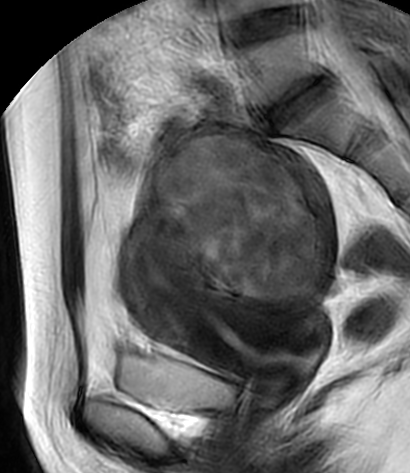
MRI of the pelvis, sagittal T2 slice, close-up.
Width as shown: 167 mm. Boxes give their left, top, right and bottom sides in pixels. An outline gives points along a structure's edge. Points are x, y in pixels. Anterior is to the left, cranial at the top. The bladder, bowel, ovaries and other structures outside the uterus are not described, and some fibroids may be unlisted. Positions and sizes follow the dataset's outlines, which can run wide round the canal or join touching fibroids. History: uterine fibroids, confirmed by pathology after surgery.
Findings: The plane lies along the endocervical canal and up the endometrial canal. Anteverted uterus. In this plane the uterus measures 117 x 97 mm, leiomyomas included. There is a 77 x 53 mm intramural leiomyoma in the posterior uterine body. It is of intermediate signal on T2.
Structures:
- Uterus: outline (203, 119) (249, 127) (303, 155) (330, 196) (337, 261) (325, 297) (308, 315) (317, 333) (316, 354) (302, 382) (283, 394) (249, 387) (149, 335) (129, 321) (115, 295) (115, 258) (138, 213) (144, 167) (170, 132)
- Endometrial and endocervical canal: outline (202, 308) (217, 314) (239, 339) (256, 351) (289, 352) (307, 356) (315, 354) (310, 370) (305, 371) (286, 361) (251, 362) (224, 340)
- Endometrium: outline (148, 260) (162, 277) (174, 287) (163, 286) (150, 279) (148, 273)
- Leiomyoma: outline (204, 137) (244, 140) (277, 159) (294, 178) (322, 244) (318, 275) (309, 290) (261, 299) (204, 271) (190, 227) (162, 206) (159, 193) (164, 171)
Impression: Intramural uterine leiomyoma, 77 x 53 mm in this plane.